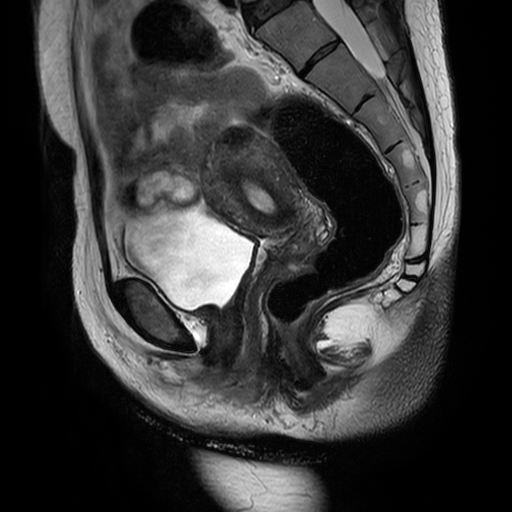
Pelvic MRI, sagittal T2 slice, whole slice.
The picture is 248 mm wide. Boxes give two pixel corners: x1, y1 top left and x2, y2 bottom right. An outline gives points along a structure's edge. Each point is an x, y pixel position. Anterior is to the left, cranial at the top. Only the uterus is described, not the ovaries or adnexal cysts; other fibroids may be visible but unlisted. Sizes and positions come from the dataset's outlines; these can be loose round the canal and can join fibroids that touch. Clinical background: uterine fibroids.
This image runs through the endometrial canal. There is a 20 x 12 mm leiomyoma at the posterior fundus. On T2 it is hypointense relative to the myometrium.
The uterus with any fibroids lies at outline 235,125 252,127 271,143 296,182 301,215 285,231 258,235 217,214 205,201 204,158 218,134.
Endometrial canal: outline 243,179 251,181 268,194 275,206 275,212 263,212 250,201 243,187.
The leiomyoma lies at outline 235,125 244,125 253,128 254,139 248,145 242,147 232,147 216,140 220,132.